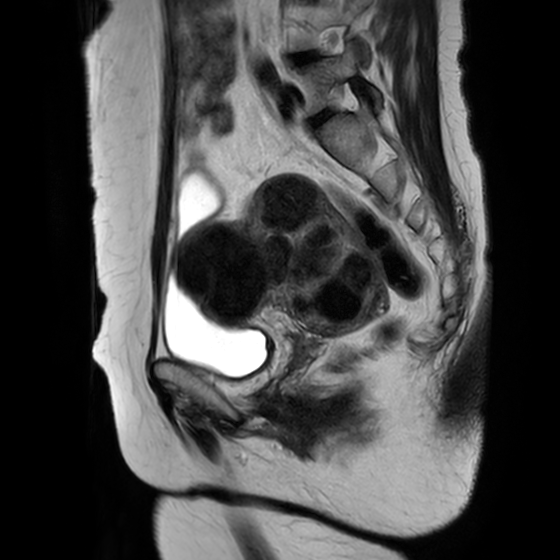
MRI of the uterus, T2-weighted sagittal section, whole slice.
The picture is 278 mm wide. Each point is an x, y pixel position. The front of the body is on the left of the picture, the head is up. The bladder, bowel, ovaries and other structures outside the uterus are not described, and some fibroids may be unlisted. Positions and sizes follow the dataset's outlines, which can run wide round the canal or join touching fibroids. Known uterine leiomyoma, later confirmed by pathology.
The slice passes through the lateral part of the uterus. This slice shows at least five fibroids. Fibroid 1 at (228, 276): 60 x 52 mm, T2 hypointense to the myometrium. Fibroid 2 at (290, 198): 32 x 30 mm, intramural/subserosal, T2 hypointense to the myometrium. Fibroid 3 at (337, 302): 38 x 25 mm, intramural, T2 hypointense to the myometrium. Fibroid 4 at (322, 245): 34 x 19 mm, intramural, T2 hypointense to the myometrium. Fibroid 5 at (300, 306): 9 x 7 mm.